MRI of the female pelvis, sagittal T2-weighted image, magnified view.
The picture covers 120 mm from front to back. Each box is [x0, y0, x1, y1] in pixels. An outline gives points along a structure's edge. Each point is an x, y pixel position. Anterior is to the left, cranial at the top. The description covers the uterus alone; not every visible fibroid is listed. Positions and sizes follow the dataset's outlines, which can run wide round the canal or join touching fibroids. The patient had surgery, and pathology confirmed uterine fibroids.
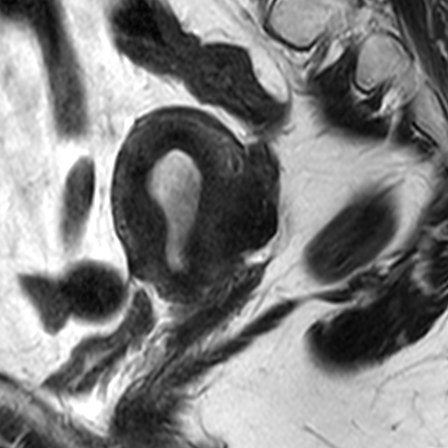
Level: through the body of the uterus and its endometrium. There is a 2.1 x 1.5 cm intramural/subserosal fibroid in the posterior body just above the isthmus. It bulges the serosal contour. It is hypointense to the myometrium on T2.
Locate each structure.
The uterus lies at box [114, 110, 279, 301].
The endometrial and endocervical canal lies at box [146, 148, 200, 272].
The fibroid occupies box [202, 195, 277, 248].